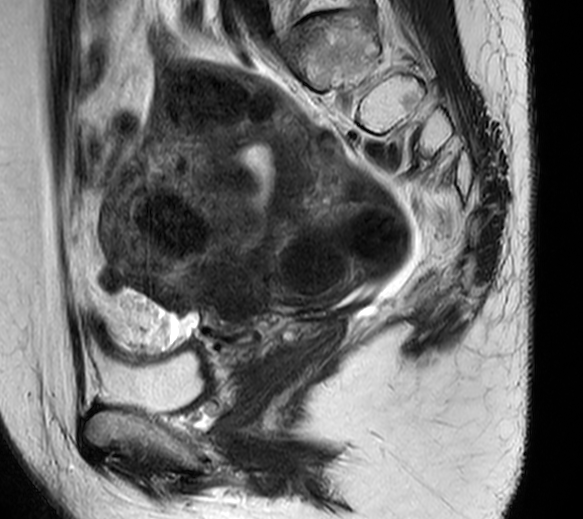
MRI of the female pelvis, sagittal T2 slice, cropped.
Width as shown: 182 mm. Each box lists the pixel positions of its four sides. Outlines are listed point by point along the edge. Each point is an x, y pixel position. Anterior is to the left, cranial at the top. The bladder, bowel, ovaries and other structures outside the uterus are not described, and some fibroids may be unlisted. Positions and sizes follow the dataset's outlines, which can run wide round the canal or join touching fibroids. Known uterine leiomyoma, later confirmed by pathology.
This image runs through the body of the uterus and its endometrium. At least six fibroids are seen. Fibroid 1: 30 x 19 mm, intramural, at the anterior fundus, T2 hypointense to the myometrium. Fibroid 2: 26 x 19 mm, intramural, in the anterior body, T2 hypointense to the myometrium. Fibroid 3: 28 x 20 mm, submucosal, T2 isointense to the myometrium. Fibroid 4: 23 x 19 mm, intramural, in the posterior uterine body, T2 hypointense to the myometrium. Fibroid 5: 21 x 16 mm, intramural, in the posterior uterine body, T2 hypointense to the myometrium. Fibroid 6: 10 x 8 mm, intramural, at the fundus, T2 hypointense to the myometrium.
Structures:
- Uterus with any fibroids: box left=99, top=59, right=410, bottom=325
- Endometrial canal: outline (243, 144) (267, 146) (273, 156) (275, 168) (270, 184) (268, 220) (264, 234) (253, 249) (236, 254) (239, 243) (255, 229) (259, 217) (247, 205) (245, 199) (246, 196) (256, 197) (260, 189) (258, 181) (241, 162) (234, 161) (225, 153)
- Fibroid 1: box left=160, top=69, right=249, bottom=132
- Fibroid 2: box left=131, top=193, right=205, bottom=259
- Fibroid 3: box left=198, top=157, right=259, bottom=236
- Fibroid 4: box left=276, top=234, right=346, bottom=292
- Fibroid 5: box left=340, top=211, right=404, bottom=263
- Fibroid 6: box left=249, top=93, right=272, bottom=123